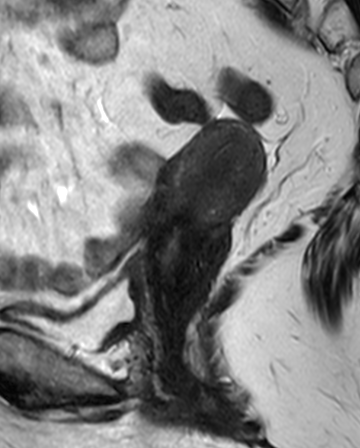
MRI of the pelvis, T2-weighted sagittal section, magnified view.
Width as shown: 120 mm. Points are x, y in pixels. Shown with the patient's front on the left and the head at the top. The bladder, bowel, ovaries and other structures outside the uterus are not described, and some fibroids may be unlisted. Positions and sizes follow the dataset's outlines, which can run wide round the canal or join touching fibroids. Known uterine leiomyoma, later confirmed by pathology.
The plane lies through the endocervical canal and the edge of the endometrial canal.
[{"name": "myometrium", "at": "(197, 194)"}, {"name": "endocervical canal", "at": "(168, 255)"}, {"name": "endometrium", "at": "(229, 144)"}]